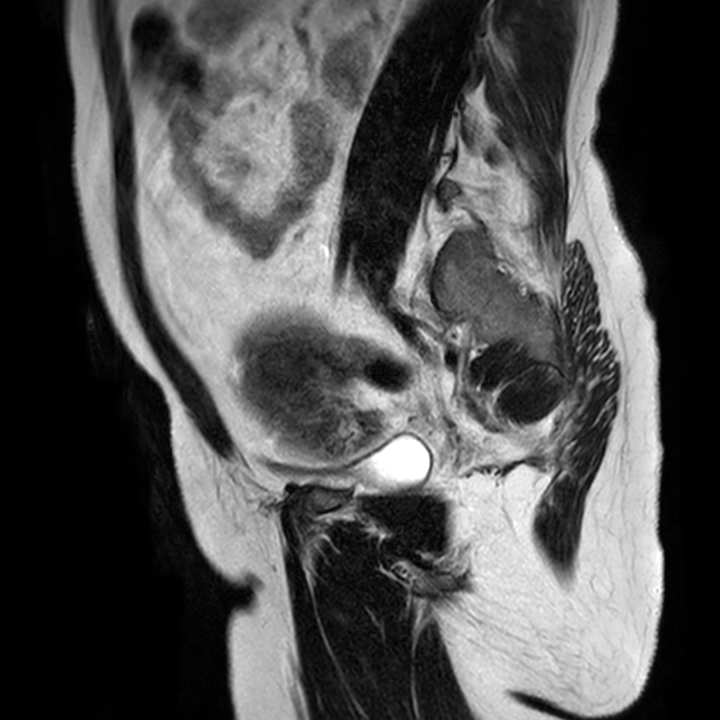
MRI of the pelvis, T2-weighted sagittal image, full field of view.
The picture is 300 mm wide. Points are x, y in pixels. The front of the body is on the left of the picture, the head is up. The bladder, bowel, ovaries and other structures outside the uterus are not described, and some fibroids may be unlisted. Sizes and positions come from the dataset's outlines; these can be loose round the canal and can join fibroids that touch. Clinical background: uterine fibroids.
The plane lies through the lateral part of the uterus, away from the endometrium.
The myometrium is seen at (296, 381).